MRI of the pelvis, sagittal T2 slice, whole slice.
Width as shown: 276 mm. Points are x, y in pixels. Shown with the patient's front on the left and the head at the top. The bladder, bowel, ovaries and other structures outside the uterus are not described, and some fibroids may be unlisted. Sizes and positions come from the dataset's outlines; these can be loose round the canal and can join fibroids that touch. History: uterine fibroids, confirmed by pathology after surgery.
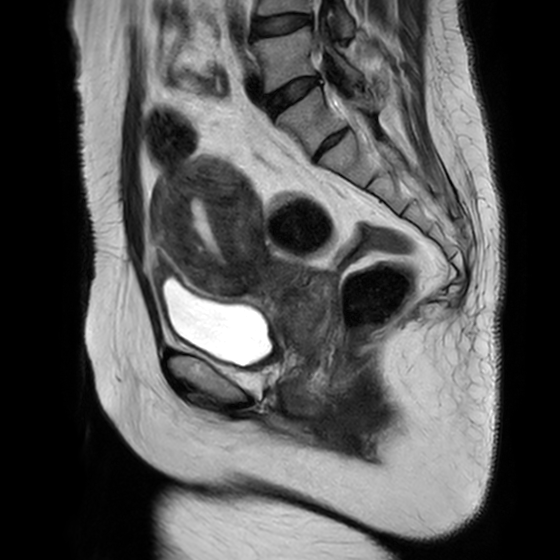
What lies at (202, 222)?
Endometrial canal.
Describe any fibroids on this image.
There is an 11 x 6 mm intramural fibroid in the posterior body just below the fundus at (225, 202).
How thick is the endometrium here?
Endometrial thickness is about 6 mm here.
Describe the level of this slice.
Level: through the body of the uterus and its endometrium.
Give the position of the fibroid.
(225, 202).